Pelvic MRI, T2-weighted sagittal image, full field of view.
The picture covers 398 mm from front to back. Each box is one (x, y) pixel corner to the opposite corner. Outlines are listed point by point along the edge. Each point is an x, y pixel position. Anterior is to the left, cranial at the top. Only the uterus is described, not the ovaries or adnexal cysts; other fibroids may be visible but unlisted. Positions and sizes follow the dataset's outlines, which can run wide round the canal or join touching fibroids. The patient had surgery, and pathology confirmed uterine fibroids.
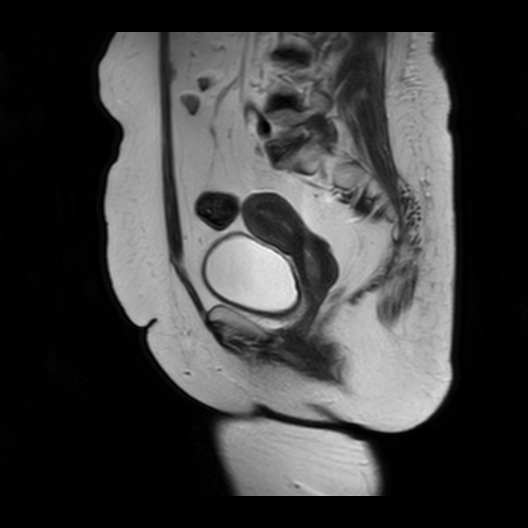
This image runs along the endocervical canal and up the endometrial canal. Anteverted uterus. A 7 x 5 mm fibroid is seen. The endometrium is about 4 mm thick on this image.
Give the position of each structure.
Whole uterus: outline 262,192 280,196 314,233 327,242 327,251 334,266 332,282 320,287 305,286 292,257 245,225 242,213 244,199.
The endocervical canal is seen at outline 305,247 313,249 320,257 321,283 318,286 312,286 306,277 304,251.
The endometrial canal occupies outline 262,210 268,210 279,215 286,221 287,224 290,227 292,233 281,223 272,220 268,216 262,213 261,212.
The fibroid is seen at box (296, 237) to (302, 245).